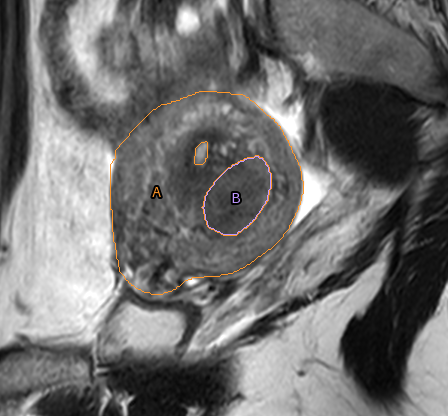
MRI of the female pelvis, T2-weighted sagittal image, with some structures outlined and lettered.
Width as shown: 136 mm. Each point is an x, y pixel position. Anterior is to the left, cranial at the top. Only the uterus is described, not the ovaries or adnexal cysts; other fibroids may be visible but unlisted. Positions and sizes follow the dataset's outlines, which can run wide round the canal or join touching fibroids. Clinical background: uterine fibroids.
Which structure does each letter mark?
A: myometrium
B: leiomyoma
This image runs through the myometrium, at the margin of the endometrial canal. A 27 x 17 mm intramural leiomyoma is seen high in the posterior body, near the fundus at (237, 197). It is T2 hypointense to the myometrium.